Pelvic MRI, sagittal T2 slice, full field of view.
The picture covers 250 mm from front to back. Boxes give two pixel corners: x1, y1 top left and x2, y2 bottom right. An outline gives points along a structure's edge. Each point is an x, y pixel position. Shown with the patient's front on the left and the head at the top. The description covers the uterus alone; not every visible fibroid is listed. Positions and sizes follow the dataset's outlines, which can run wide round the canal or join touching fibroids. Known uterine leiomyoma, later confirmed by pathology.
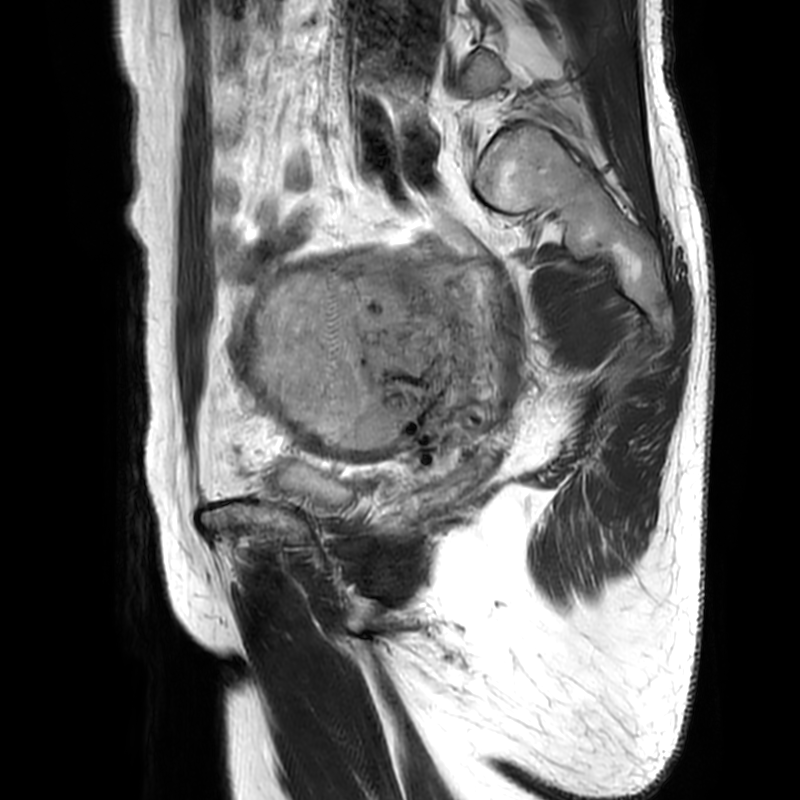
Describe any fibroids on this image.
A fibroid measures 64 x 58 mm.
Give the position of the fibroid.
Box x1=250 y1=272 x2=449 y2=451.
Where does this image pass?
This image runs through the lateral part of the uterus.